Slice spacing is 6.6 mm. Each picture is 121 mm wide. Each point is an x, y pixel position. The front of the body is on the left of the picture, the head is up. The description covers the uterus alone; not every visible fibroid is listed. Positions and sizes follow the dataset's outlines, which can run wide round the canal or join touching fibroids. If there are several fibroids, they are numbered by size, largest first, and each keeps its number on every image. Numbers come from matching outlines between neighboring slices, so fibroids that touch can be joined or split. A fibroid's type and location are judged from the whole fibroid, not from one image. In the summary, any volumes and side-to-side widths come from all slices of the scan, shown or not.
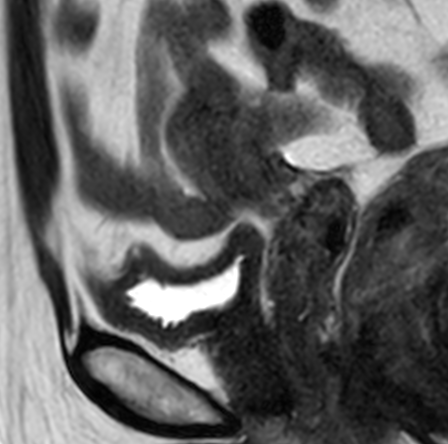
MRI of the female pelvis: 6 sagittal T2-weighted images, ordered from the patient's right to left.
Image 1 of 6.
Level: through the right lateral part of the uterus, away from the endometrium.
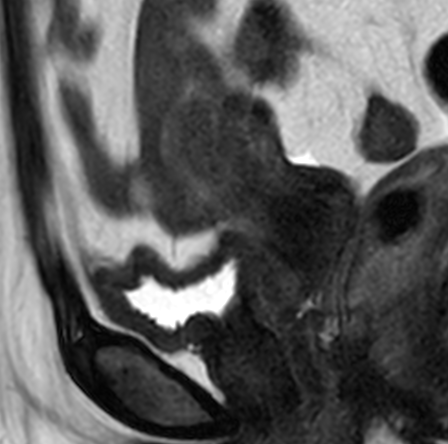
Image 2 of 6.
The plane lies through the myometrium, with the endometrium out of plane. This slice shows at least two fibroids. Fibroid 1 at (236, 105): 8 x 7 mm, intramural/subserosal. Fibroid 2 at (259, 109): 7 x 5 mm, intramural/subserosal.
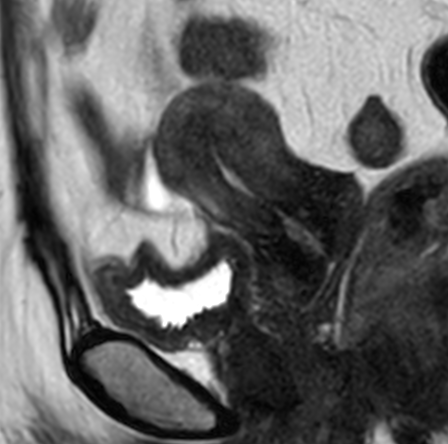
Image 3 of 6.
This image runs through the endometrial and endocervical canals.
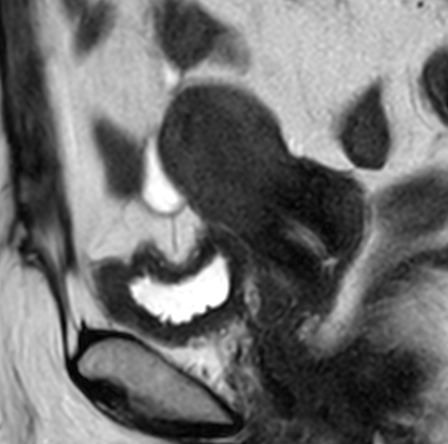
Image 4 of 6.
The slice passes through the cervix and its canal but beside the endometrium.
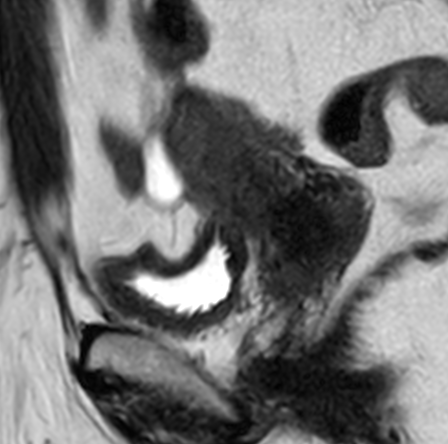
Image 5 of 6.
The plane lies through the myometrium, with the endometrium out of plane.
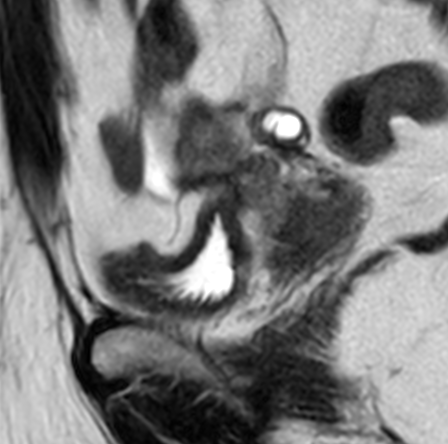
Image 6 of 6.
Level: through the left lateral part of the uterus.
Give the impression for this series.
- The uterus measures 65 x 44 mm on its largest sagittal section.
- There are at least two fibroids.
- Fibroid 1, the largest (image 2): 8 x 7 mm, intramural/subserosal.
- Fibroid 2 (image 2): 7 x 5 mm, intramural/subserosal.
- The diagnosis of leiomyoma was confirmed by pathology.